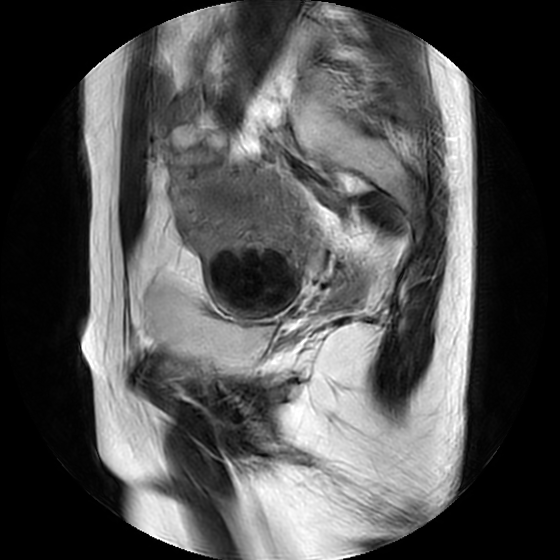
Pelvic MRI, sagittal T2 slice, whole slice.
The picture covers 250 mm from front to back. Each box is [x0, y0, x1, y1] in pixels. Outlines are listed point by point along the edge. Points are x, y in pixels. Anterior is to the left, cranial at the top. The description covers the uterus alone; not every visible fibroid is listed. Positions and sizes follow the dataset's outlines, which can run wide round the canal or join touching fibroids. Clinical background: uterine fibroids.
The plane lies through the lateral part of the uterus. An intramural/subserosal leiomyoma measures 41 x 32 mm. It bulges the serosal contour. It is hypointense to the myometrium on T2.
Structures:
- Whole uterus (part 1): box [166, 160, 321, 321]
- Whole uterus (part 2): box [320, 265, 369, 311]
- Leiomyoma: box [211, 249, 297, 314]